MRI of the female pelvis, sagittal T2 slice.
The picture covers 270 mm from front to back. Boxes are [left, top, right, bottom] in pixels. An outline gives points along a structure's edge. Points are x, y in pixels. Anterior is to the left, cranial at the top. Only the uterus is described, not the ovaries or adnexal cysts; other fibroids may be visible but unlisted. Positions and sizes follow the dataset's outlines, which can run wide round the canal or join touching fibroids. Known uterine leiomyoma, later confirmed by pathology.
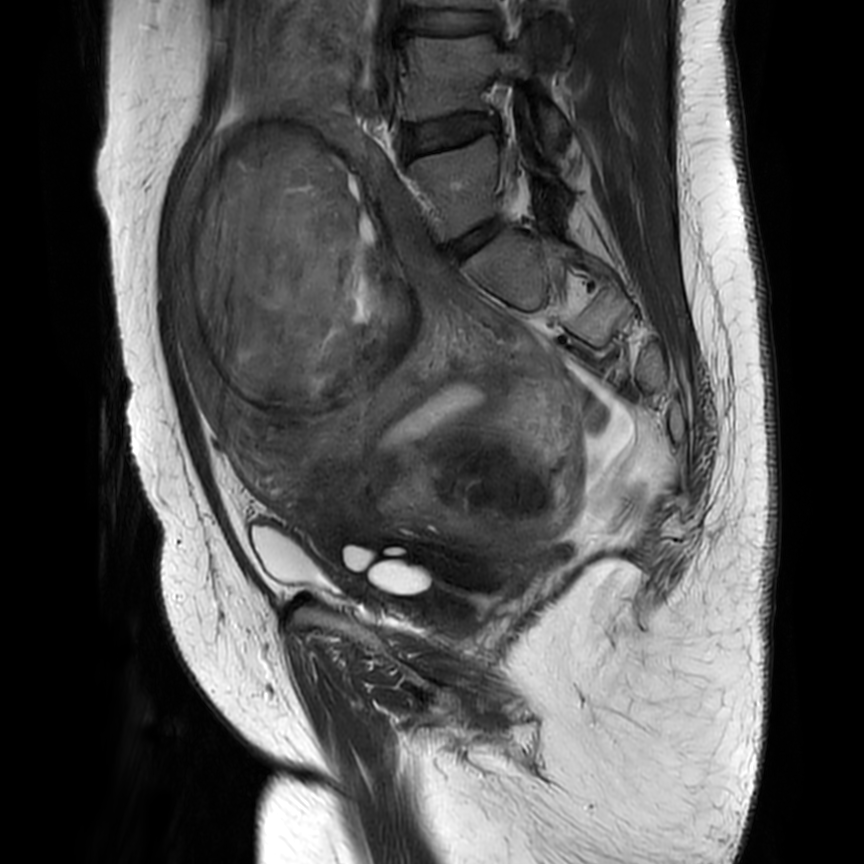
The slice passes along the endocervical canal and up the endometrial canal. Size of the uterus in this plane: 17.7 x 11.1 cm, myomas included. This slice shows at least two myomas. Myoma 1 at (306, 303): 9.3 x 6.8 cm, intramural. Myoma 2 at (470, 476): 4.0 x 2.6 cm, in the posterior body, T2 hypointense to the myometrium. The endometrium is about 8 mm thick on this image. At least three nabothian cysts are seen, the largest 2.0 cm.